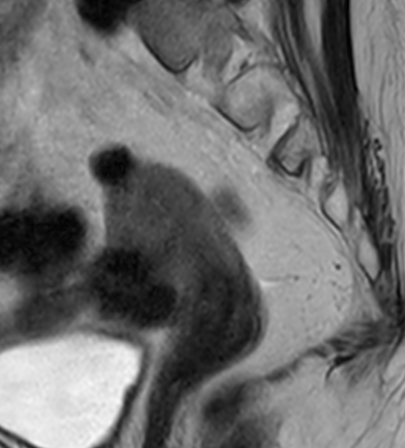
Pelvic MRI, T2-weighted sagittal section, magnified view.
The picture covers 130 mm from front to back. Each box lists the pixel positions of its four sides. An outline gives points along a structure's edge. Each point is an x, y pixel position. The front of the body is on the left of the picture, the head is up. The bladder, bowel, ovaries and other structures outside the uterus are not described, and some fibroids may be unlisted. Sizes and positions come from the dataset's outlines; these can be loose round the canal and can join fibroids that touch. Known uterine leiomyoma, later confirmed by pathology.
Findings: The slice passes through the myometrium, with the endometrium out of plane. Two fibroids are recorded on this image. Fibroid 1: 30 x 22 mm. Fibroid 2: 15 x 13 mm, subserosal. Both are hypointense to the myometrium on T2. This slice cuts fibroid 1 off-center.
Structures:
- Uterus with any fibroids: box left=88, top=144, right=249, bottom=359
- Fibroid 1: box left=93, top=249, right=174, bottom=325
- Fibroid 2: box left=88, top=144, right=134, bottom=184
Impression: Uterine fibroids; the largest on this image measures 30 x 22 mm.